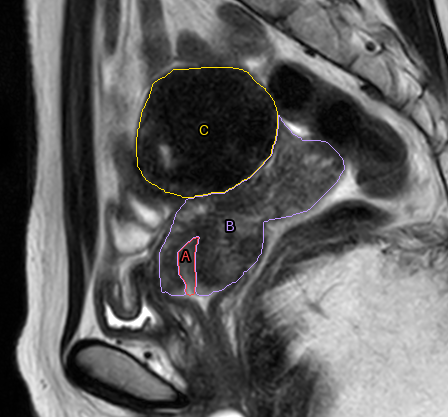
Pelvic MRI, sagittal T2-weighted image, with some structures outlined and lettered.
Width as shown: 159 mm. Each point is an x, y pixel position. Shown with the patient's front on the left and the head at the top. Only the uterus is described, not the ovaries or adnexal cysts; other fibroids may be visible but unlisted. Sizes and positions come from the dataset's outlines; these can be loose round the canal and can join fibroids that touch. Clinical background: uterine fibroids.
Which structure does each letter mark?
A: endocervical canal
B: myometrium and cervical stroma
C: myoma
The slice passes through the endocervical canal, with the endometrium out of plane. A subserosal myoma measures 54 x 47 mm. It is T2 hypointense to the myometrium.